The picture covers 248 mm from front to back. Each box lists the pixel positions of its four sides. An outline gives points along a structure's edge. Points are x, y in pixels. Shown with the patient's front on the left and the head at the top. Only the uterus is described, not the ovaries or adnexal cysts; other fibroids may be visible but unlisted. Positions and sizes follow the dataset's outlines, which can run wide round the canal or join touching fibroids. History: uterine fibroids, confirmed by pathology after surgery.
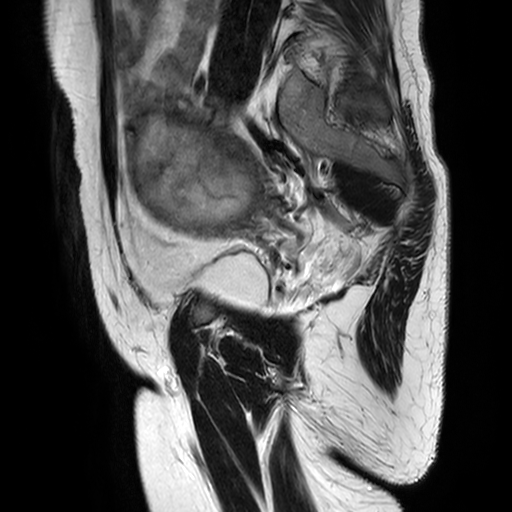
MRI of the uterus, T2-weighted sagittal section, full field of view.
This image runs through the lateral part of the uterus, away from the endometrium. There is a 64 x 44 mm fibroid. It is larger on neighboring slices. It is of intermediate signal on T2.